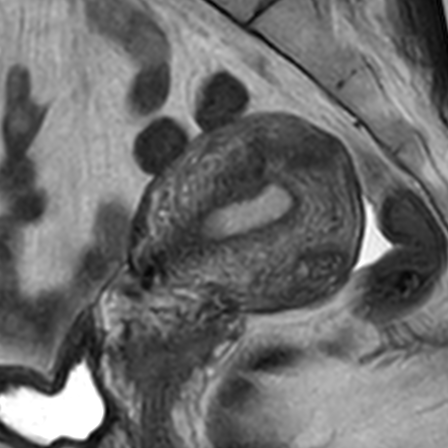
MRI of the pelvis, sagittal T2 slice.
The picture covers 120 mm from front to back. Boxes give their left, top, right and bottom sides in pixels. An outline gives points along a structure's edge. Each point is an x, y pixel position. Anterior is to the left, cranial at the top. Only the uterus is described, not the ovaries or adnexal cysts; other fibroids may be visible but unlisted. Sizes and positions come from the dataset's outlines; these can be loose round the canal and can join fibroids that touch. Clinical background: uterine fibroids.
Level: through the body of the uterus and its endometrium. A 22 x 12 mm intramural/subserosal fibroid is seen in the posterior body just below the fundus. It bulges the serosal contour. It lies 12 mm from the endometrium. The endometrium is about 7 mm thick on this image.
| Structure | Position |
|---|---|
| whole uterus | outline (244, 117) (295, 117) (329, 134) (359, 184) (354, 262) (339, 285) (300, 305) (235, 309) (149, 282) (135, 269) (149, 192) (187, 147) |
| endometrial canal | outline (267, 189) (279, 189) (289, 194) (294, 202) (292, 209) (277, 219) (269, 219) (232, 237) (209, 237) (200, 232) (202, 219) (207, 212) (245, 199) (259, 199) |
| fibroid | outline (320, 252) (347, 254) (340, 284) (305, 304) (284, 304) (279, 299) (279, 282) (284, 272) (299, 259) |